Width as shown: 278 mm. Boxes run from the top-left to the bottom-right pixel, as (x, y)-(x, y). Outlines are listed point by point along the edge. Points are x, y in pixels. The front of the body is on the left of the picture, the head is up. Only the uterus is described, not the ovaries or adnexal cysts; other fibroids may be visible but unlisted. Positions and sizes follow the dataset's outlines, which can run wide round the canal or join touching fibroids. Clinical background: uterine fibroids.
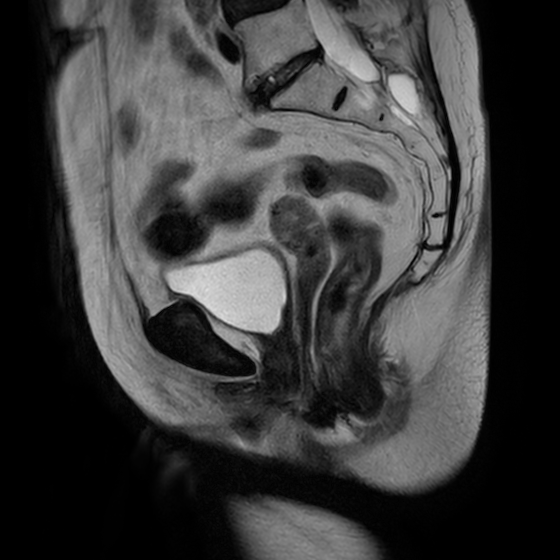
MRI of the uterus, sagittal T2-weighted image.
The slice passes through the myometrium, with the endometrium out of plane. An intramural/subserosal myoma measures 7 x 6 mm.
The whole uterus occupies box (268, 195)-(330, 290).
The myoma lies at box (269, 202)-(280, 214).